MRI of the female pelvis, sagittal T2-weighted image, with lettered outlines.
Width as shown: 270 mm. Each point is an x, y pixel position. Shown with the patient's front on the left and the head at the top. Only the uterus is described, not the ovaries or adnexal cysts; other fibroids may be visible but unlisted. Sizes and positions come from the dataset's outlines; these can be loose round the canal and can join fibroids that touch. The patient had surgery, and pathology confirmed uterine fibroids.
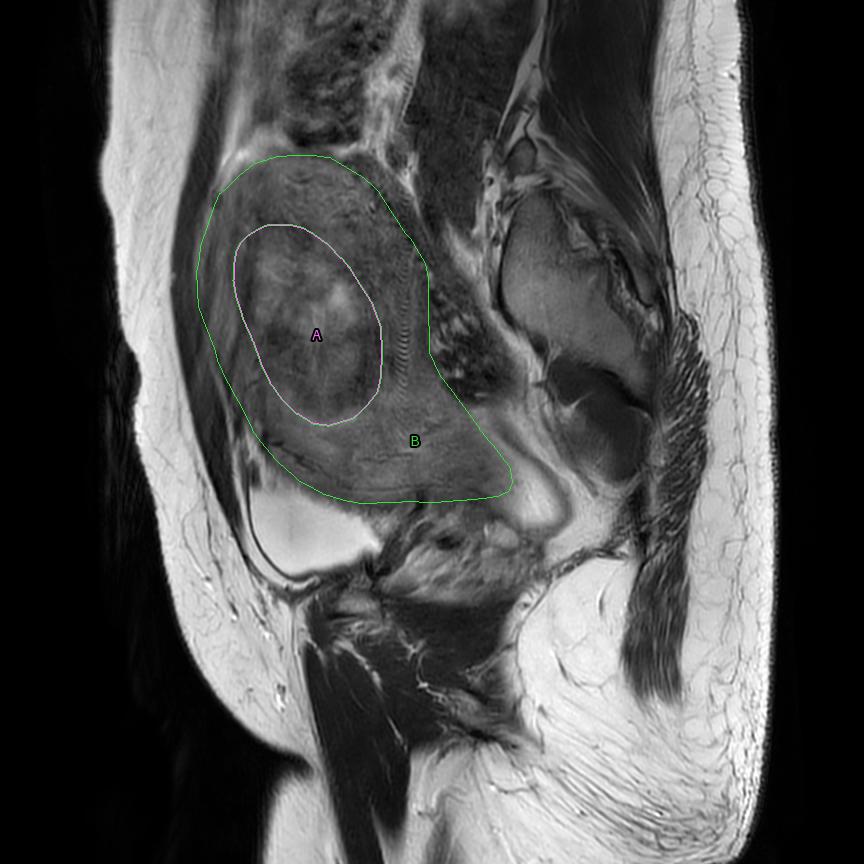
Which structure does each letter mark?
A: myoma
B: myometrium
This image runs through the lateral part of the uterus. An intramural myoma measures 66 x 40 mm. It is about isointense to the myometrium on T2.